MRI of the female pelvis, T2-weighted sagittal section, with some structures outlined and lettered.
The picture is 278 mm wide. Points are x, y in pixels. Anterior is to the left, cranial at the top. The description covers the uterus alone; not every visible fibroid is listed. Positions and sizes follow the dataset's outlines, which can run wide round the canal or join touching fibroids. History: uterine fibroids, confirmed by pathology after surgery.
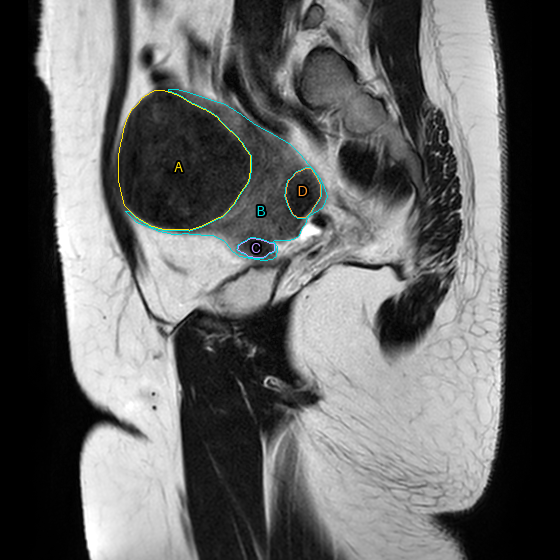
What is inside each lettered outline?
A: fibroid 1
B: myometrium
C: fibroid 3
D: fibroid 2
The slice passes through the lateral part of the uterus. At least three fibroids are seen. Fibroid 1 at (179, 167): 7.2 x 6.8 cm. Fibroid 2 at (303, 191): 2.6 x 1.8 cm. Fibroid 3 at (256, 248): 1.9 x 1.1 cm. All are T2 hypointense to the myometrium.